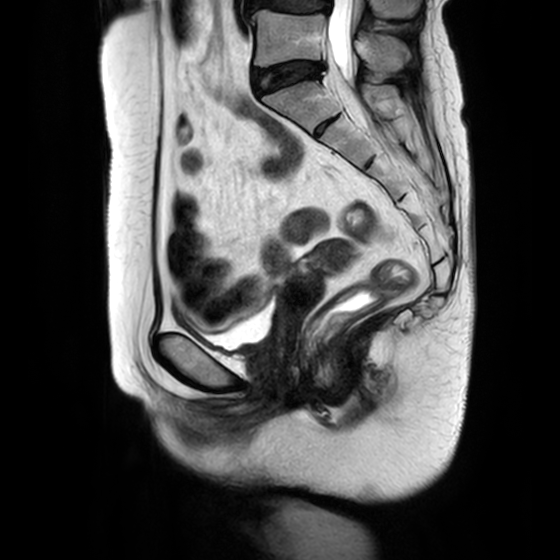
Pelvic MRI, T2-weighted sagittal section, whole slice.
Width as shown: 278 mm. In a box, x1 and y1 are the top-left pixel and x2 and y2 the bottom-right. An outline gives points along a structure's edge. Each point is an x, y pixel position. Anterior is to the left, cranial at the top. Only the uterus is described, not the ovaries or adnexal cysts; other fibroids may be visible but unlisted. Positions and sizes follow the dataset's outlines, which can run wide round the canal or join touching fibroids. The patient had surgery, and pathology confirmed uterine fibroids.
This image runs through the lateral part of the uterus.
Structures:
- Whole uterus: box x1=281 y1=238 x2=359 y2=315